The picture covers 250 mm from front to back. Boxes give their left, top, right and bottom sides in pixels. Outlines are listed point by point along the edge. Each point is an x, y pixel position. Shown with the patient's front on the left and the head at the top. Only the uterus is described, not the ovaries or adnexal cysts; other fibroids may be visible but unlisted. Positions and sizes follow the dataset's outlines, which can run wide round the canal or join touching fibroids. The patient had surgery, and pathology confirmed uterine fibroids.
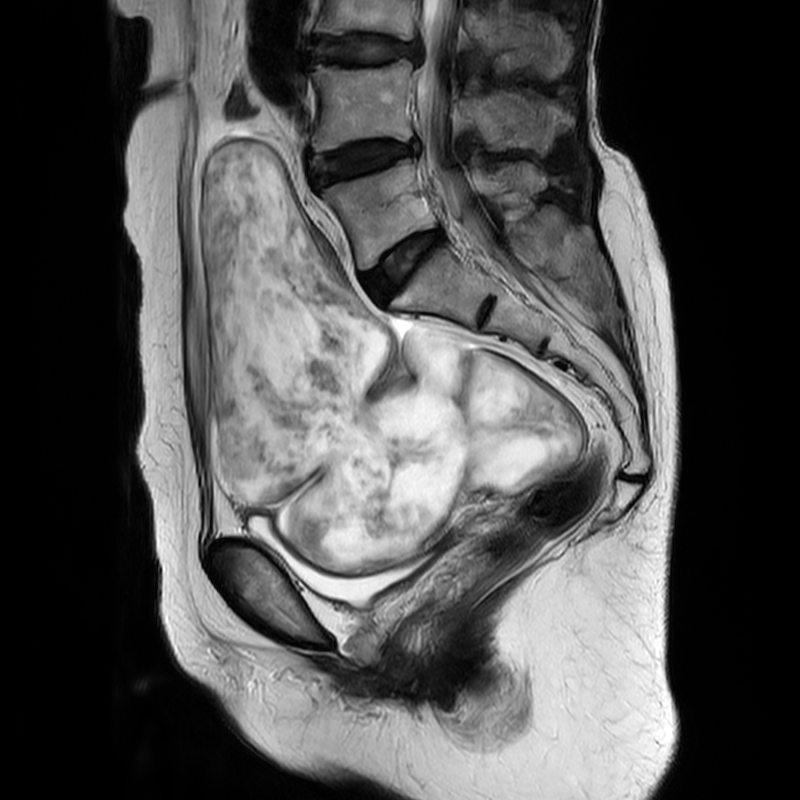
Pelvic MRI, T2-weighted sagittal image, full field of view.
The slice passes through a fibroid, away from the endometrium. A 150 x 91 mm leiomyoma is seen. It has heterogeneous T2 signal.
The leiomyoma occupies outline (230, 139) (271, 144) (352, 291) (376, 314) (505, 354) (566, 405) (577, 421) (577, 452) (562, 476) (464, 484) (447, 533) (412, 564) (380, 576) (324, 565) (293, 543) (281, 508) (244, 499) (222, 483) (208, 423) (203, 190) (214, 146).